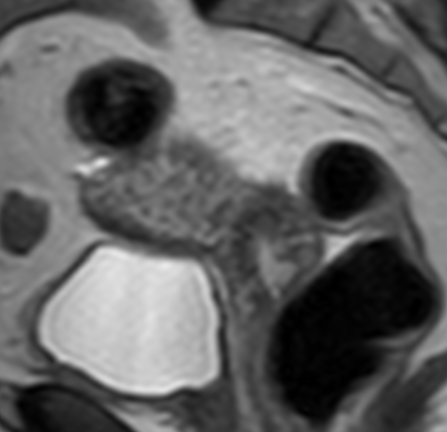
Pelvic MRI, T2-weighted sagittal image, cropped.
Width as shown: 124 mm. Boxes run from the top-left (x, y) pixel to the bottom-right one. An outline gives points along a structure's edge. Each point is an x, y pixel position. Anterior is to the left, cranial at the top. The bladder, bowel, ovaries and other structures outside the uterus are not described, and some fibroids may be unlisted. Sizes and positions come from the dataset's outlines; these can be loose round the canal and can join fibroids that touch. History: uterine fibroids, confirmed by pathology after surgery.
The plane lies through the endocervical canal, with the endometrium out of plane. There is a nabothian cyst of 4 mm.
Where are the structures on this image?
The whole uterus occupies box (82, 149) to (320, 311).
Endocervical canal: outline 251,232 268,246 280,243 282,249 274,254 282,263 294,265 291,277 282,280 271,291 260,268 257,243.
The nabothian cyst lies at box (270, 290) to (280, 297).